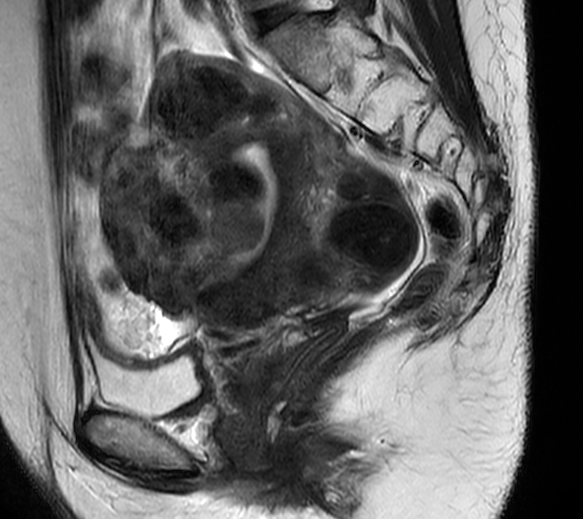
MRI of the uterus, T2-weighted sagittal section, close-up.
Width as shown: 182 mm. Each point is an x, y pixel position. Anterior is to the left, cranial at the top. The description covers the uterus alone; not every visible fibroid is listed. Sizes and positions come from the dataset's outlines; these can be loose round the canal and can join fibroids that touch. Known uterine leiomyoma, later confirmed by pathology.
The slice passes through the endometrial canal. This slice shows at least six myomas. Myoma 1: 3.9 x 2.3 cm, intramural, at the anterior fundus, T2 hypointense to the myometrium. Myoma 2: 2.7 x 2.0 cm, intramural, in the posterior uterine body, T2 hypointense to the myometrium. Myoma 3: 2.9 x 1.9 cm, submucosal, T2 isointense to the myometrium. Myoma 4: 2.1 x 1.7 cm, intramural, in the posterior uterine body, heterogeneous T2 signal. Myoma 5: 1.7 x 1.4 cm, in the anterior uterine body, T2 hypointense to the myometrium. Myoma 6: 1.0 x 0.9 cm, intramural, in the posterior body just below the fundus, T2 hypointense to the myometrium.
The myometrium is seen at (309, 155).
The endometrial canal is seen at (257, 154).
Myoma 1 is seen at (196, 102).
Myoma 2 is seen at (375, 234).
Myoma 3 is seen at (240, 226).
Myoma 4: (318, 276).
Myoma 5 lies at (172, 221).
Myoma 6: (350, 186).